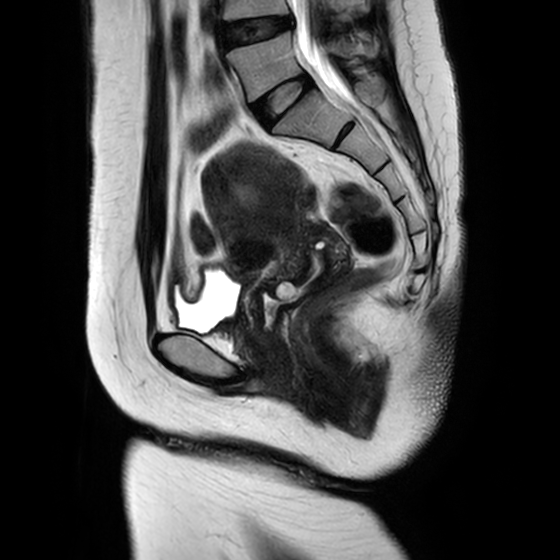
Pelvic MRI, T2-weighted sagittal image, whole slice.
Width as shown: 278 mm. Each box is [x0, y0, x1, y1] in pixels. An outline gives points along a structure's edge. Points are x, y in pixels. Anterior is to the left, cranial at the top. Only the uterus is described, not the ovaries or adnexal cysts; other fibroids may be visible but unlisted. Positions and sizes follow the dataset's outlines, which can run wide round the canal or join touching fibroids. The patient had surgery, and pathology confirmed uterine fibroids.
Findings: Level: along the endocervical canal and up the endometrial canal. The uterus is anteverted. Size of the uterus in this plane: 89 x 62 mm, fibroids included. There is a 23 x 17 mm intramural/subserosal fibroid low in the anterior body, near the isthmus. It bulges the serosal contour. On T2 it is hypointense relative to the myometrium. At least two nabothian cysts are seen, the largest 10 mm.
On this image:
- Whole uterus: box [201, 142, 354, 301]
- Endocervical canal: outline 311,255 319,256 322,259 324,266 321,269 321,272 304,287 303,294 295,296 298,288 310,273 312,266
- Endometrial canal: box [234, 184, 257, 205]
- Fibroid: box [230, 237, 272, 269]
- Nabothian cyst 1: box [276, 283, 295, 300]
- Nabothian cyst 2: box [316, 242, 324, 249]
Impression: Intramural/subserosal uterine fibroid, 23 x 17 mm in this plane.